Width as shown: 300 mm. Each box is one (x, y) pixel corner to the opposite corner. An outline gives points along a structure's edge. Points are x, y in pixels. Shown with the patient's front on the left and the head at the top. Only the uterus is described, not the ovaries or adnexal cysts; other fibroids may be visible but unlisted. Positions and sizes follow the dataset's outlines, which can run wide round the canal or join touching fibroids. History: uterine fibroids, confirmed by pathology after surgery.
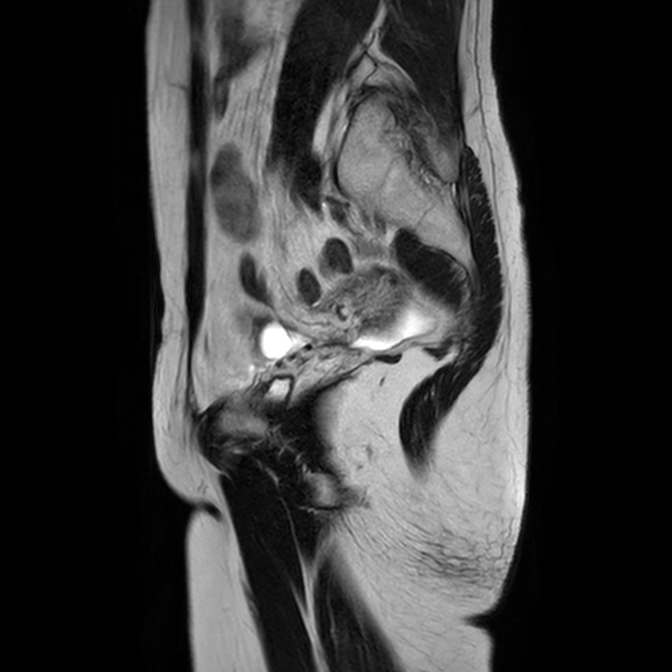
MRI of the uterus, sagittal T2 slice, full field of view.
The slice passes through the lateral part of the uterus.
The whole uterus lies at outline 374,266 398,270 404,278 406,289 406,306 403,309 405,312 385,333 380,334 368,330 359,313 356,299 349,292 330,289 343,279.